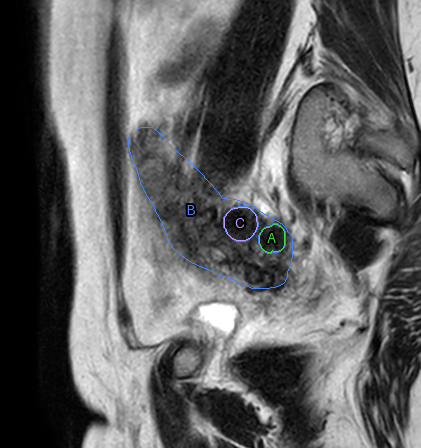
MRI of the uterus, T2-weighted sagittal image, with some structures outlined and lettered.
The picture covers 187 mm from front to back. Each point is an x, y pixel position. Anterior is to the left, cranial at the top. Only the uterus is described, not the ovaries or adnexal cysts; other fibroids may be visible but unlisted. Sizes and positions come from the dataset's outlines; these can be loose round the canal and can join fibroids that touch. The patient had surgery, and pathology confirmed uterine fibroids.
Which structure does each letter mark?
A: fibroid 2
B: myometrium
C: fibroid 1
This image runs through the lateral part of the uterus. At least two fibroids are seen. Fibroid 1 at (241, 223): 16 x 15 mm, intramural. Fibroid 2 at (272, 238): 14 x 12 mm, intramural. Both are T2 hypointense to the myometrium.